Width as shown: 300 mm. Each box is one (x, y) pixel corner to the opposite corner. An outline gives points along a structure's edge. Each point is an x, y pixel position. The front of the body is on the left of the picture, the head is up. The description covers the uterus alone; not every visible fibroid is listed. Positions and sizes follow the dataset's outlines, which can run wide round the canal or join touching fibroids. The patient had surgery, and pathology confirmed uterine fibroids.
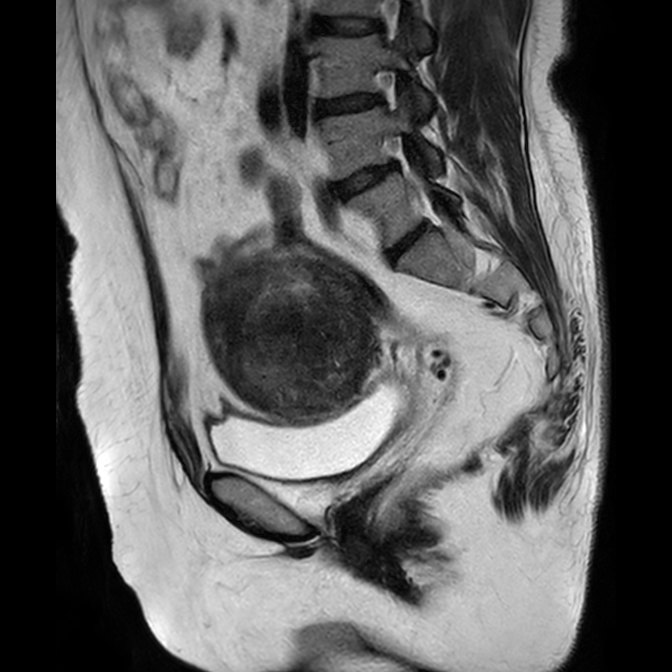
MRI of the pelvis, sagittal T2 slice.
The plane lies through the lateral part of the uterus. A fibroid measures 59 x 58 mm. It has heterogeneous T2 signal.